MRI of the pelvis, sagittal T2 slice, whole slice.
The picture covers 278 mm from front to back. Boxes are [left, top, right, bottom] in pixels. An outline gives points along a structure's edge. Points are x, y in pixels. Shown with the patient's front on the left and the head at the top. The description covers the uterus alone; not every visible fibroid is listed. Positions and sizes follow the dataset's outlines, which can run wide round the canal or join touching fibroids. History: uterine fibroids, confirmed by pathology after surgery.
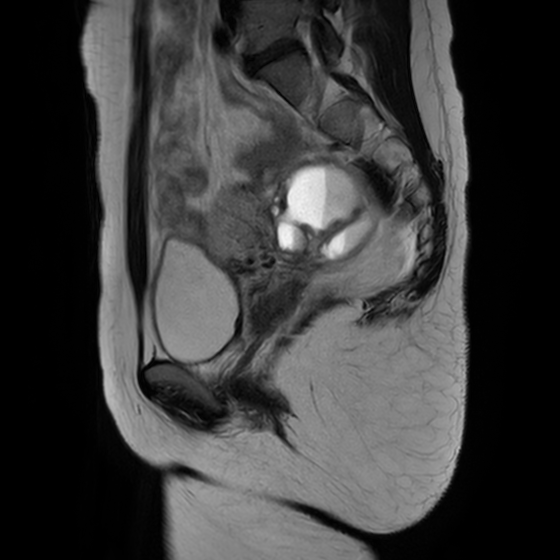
The slice passes through the lateral part of the uterus, away from the endometrium.
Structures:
- Whole uterus: outline 226,186 248,187 270,215 276,238 276,264 263,277 247,277 211,254 207,234 210,206